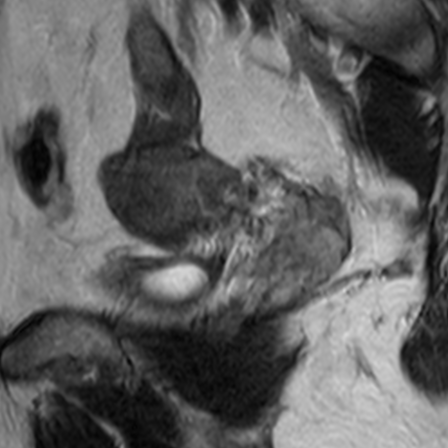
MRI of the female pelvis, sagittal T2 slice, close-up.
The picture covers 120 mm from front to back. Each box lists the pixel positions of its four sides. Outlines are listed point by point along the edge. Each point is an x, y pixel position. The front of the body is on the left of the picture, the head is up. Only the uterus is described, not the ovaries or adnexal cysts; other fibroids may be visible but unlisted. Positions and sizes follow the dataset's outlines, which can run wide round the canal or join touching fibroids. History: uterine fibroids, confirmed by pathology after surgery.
The plane lies through the lateral part of the uterus, away from the endometrium.
On this image:
- Whole uterus: box left=103, top=145, right=239, bottom=245